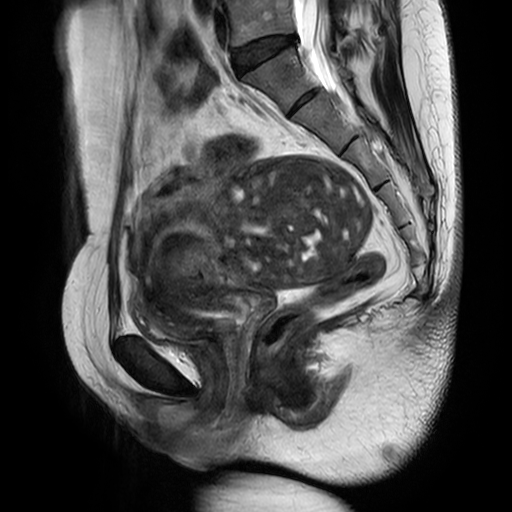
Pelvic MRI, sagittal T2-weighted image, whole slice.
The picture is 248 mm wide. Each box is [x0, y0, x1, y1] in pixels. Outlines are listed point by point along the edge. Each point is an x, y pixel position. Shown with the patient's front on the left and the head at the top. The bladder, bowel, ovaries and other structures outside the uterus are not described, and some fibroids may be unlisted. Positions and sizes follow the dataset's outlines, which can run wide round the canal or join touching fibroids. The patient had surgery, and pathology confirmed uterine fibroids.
This image runs through the endometrial and endocervical canals. The uterus is 123 x 86 mm on this image, myomas included. A 72 x 69 mm subserosal myoma is seen. It is heterogeneous on T2, with areas of lower and higher signal. The endometrium is about 5 mm thick on this image.